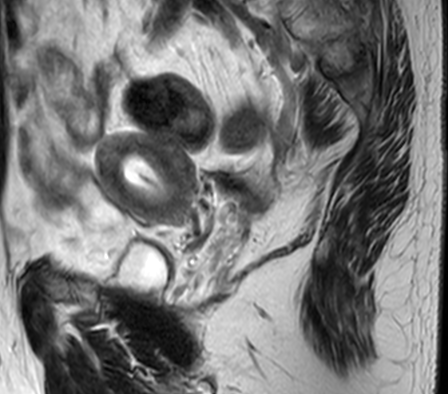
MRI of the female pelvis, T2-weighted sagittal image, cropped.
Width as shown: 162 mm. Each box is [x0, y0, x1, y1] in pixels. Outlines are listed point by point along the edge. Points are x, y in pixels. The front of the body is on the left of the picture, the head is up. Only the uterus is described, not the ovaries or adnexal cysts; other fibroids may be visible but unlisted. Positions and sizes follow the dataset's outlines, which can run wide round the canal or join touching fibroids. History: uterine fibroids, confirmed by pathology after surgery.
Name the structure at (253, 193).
Leiomyoma.
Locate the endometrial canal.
Box [120, 154, 170, 201].
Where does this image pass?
The plane lies through the body of the uterus and its endometrium.
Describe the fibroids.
A leiomyoma in the posterior isthmus at (253, 193) measures 26 x 14 mm. It is larger on neighboring slices. It has heterogeneous T2 signal.